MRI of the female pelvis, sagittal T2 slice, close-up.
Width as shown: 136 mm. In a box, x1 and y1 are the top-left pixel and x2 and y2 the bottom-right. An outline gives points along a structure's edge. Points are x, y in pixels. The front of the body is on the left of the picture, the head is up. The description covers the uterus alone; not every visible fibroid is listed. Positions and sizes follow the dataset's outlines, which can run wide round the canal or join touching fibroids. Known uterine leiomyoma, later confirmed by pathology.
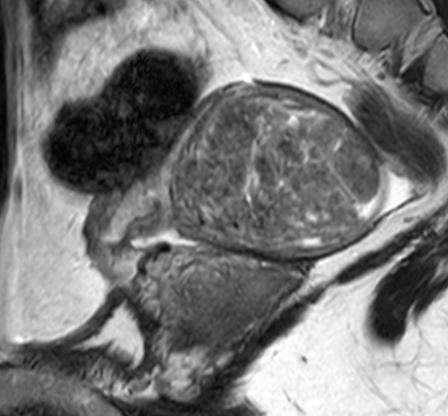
This image runs through the lateral part of the uterus. A 64 x 56 mm fibroid is seen. It is T2 isointense to the myometrium.
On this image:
- Uterus with any fibroids (part 1): box x1=82 y1=80 x2=380 y2=274
- Uterus with any fibroids (part 2): box x1=158 y1=262 x2=283 y2=352
- Fibroid: box x1=171 y1=80 x2=380 y2=255